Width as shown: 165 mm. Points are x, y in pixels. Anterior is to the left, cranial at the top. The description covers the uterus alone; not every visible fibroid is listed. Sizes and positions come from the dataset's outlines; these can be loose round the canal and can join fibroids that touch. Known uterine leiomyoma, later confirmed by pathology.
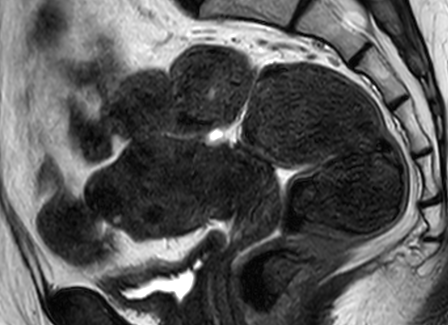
MRI of the pelvis, T2-weighted sagittal image, cropped.
The slice passes through the lateral part of the uterus. This slice shows at least four fibroids. Fibroid 1 at (106, 199): 1.3 x 1.2 cm, intramural, T2 hypointense to the myometrium. Fibroid 2 at (155, 215): 9 x 7 mm, intramural. Fibroid 3 at (135, 165): 1.1 x 0.7 cm. Fibroid 4 at (188, 156): 4 x 4 mm, intramural.